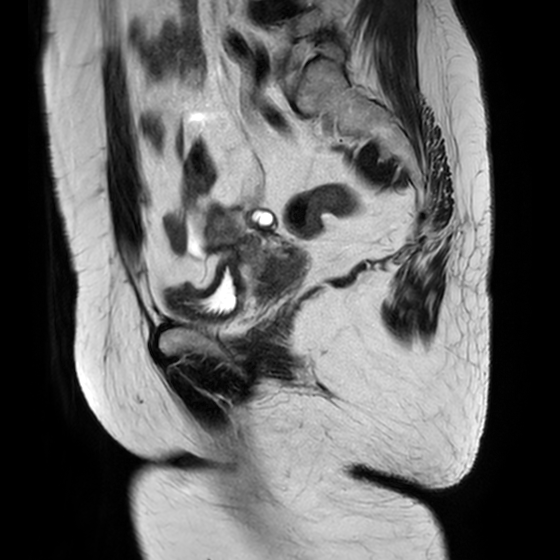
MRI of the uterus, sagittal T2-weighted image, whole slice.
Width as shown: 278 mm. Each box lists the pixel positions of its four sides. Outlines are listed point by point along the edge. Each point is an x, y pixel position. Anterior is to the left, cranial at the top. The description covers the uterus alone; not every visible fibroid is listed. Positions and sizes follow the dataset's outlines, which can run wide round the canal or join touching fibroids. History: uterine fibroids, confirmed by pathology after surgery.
This image runs through the lateral part of the uterus, away from the endometrium.
[{"name": "uterus with any fibroids", "at": "outline (216, 202) (241, 206) (243, 219) (250, 228) (265, 235) (276, 232) (304, 249) (309, 254) (310, 265) (302, 280) (265, 304) (255, 301) (242, 269) (230, 252) (204, 252) (206, 216) (209, 207)"}]